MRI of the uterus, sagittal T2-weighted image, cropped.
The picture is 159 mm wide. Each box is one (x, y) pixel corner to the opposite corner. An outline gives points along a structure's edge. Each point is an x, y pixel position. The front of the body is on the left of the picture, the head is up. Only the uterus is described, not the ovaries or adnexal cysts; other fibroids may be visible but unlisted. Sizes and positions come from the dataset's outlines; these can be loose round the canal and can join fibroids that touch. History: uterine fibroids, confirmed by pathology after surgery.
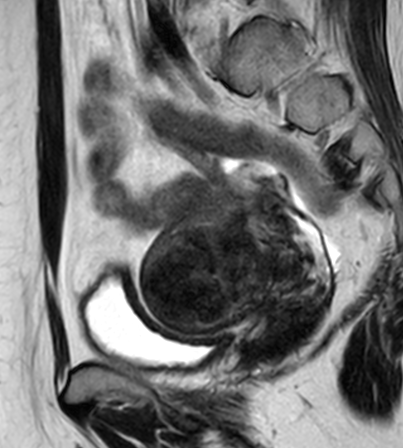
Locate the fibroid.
Box (143, 211) to (299, 331).
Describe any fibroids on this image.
An intramural/subserosal fibroid measures 63 x 46 mm. It lies mostly within the myometrium and has a subserosal part. It is heterogeneous on T2, with areas of lower and higher signal.
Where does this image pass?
Level: through the lateral part of the uterus, away from the endometrium.